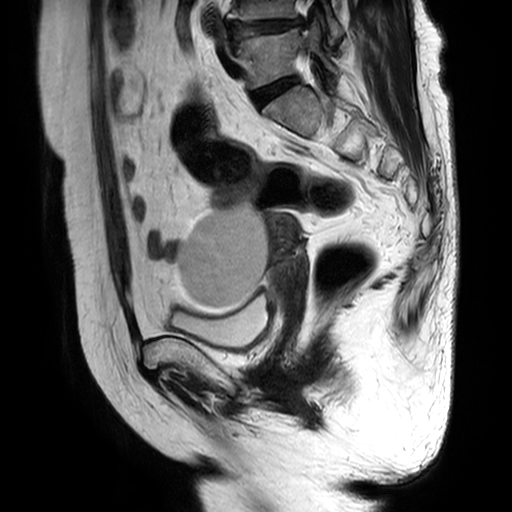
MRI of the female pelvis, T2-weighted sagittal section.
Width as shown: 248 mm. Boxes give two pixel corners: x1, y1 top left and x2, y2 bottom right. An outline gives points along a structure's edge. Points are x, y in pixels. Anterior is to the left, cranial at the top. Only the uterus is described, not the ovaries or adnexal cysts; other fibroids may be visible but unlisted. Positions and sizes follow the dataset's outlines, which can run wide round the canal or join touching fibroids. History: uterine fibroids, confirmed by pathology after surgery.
Level: through the lateral part of the uterus.
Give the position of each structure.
The uterus with any fibroids occupies box x1=265 y1=213 x2=308 y2=314.